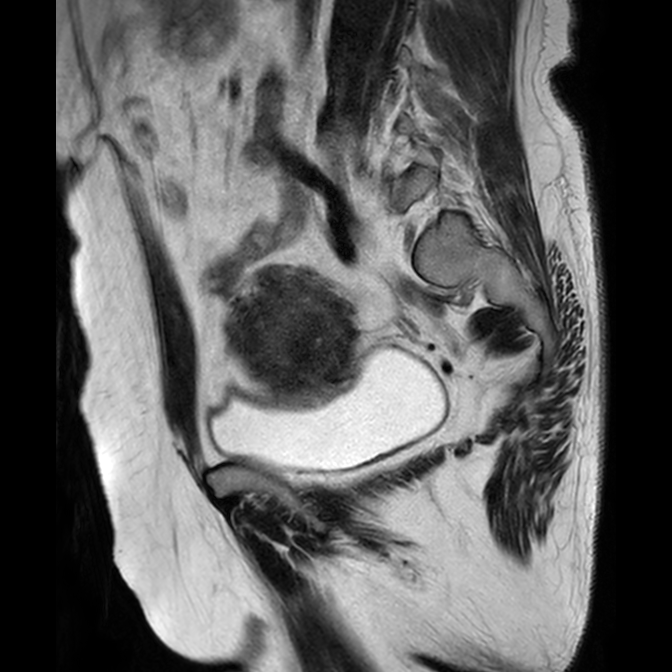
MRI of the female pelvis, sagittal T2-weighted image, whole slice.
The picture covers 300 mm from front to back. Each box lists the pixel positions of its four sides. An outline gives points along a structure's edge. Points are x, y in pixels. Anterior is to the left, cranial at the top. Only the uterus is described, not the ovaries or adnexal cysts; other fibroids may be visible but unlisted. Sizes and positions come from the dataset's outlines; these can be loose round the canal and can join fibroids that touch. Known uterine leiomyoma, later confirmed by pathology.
The plane lies through the lateral part of the uterus, away from the endometrium. A myoma measures 3.8 x 3.4 cm. It is about isointense to the myometrium on T2.
The uterus with any fibroids is seen at box left=224, top=267, right=357, bottom=389.
The myoma lies at box left=264, top=293, right=342, bottom=373.